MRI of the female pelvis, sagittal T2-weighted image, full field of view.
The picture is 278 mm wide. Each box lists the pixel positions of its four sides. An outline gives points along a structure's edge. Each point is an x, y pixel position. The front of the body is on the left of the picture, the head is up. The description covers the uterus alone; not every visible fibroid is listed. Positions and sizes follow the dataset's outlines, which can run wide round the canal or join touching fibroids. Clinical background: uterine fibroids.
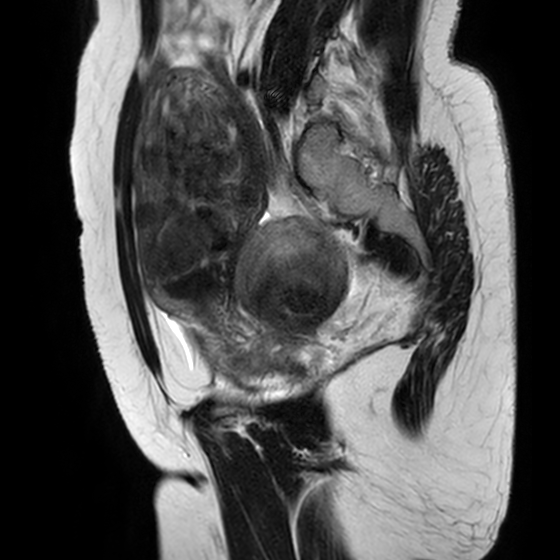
This image runs through the myometrium, with the endometrium out of plane. At least two myomas are seen. Myoma 1: 10.1 x 6.2 cm, heterogeneous T2 signal. Myoma 2: 1.6 x 1.0 cm, intramural/subserosal, T2 hypointense to the myometrium.
On this image:
- Uterus: outline (168, 69) (192, 69) (238, 89) (251, 104) (264, 142) (266, 208) (239, 247) (235, 322) (221, 333) (193, 324) (155, 302) (141, 267) (136, 223) (139, 192) (132, 153) (144, 97) (155, 78)
- Myoma 1: outline (182, 79) (209, 84) (239, 118) (246, 151) (243, 177) (257, 193) (258, 204) (251, 225) (233, 235) (224, 256) (158, 277) (149, 271) (153, 247) (184, 206) (147, 170) (145, 144) (158, 99)
- Myoma 2: outline (151, 200) (155, 207) (155, 214) (152, 222) (147, 226) (139, 228) (136, 223) (137, 208) (140, 204) (150, 202)